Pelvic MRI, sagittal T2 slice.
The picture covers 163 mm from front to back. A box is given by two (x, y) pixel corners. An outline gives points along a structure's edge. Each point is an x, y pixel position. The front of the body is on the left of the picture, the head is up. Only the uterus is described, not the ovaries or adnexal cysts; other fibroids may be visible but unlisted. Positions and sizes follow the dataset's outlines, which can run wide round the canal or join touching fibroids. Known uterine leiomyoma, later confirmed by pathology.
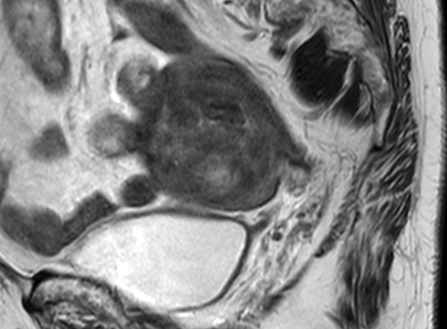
The slice passes through the lateral part of the uterus. A leiomyoma measures 49 x 47 mm. It is T2 isointense to the myometrium.
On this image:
- Uterus: box (136, 55)-(304, 209)
- Leiomyoma: box (144, 77)-(268, 204)